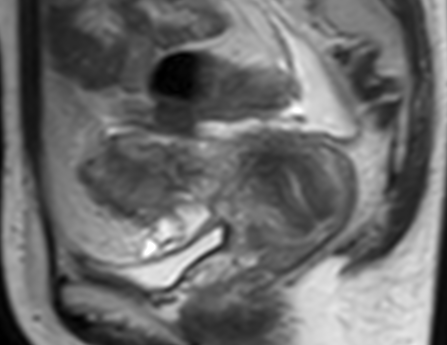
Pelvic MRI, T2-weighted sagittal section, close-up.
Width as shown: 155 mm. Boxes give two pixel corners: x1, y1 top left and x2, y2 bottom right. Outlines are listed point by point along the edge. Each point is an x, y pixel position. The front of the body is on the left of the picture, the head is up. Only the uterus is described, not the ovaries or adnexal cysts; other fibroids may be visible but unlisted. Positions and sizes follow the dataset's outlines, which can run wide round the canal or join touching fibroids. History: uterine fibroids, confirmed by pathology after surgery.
The slice passes through the endocervical canal, with the endometrium out of plane.
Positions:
- Uterus (part 1): box x1=78 y1=132 x2=216 y2=225
- Uterus (part 2): box x1=236 y1=139 x2=340 y2=238
- Endocervical canal: box x1=278 y1=163 x2=320 y2=220